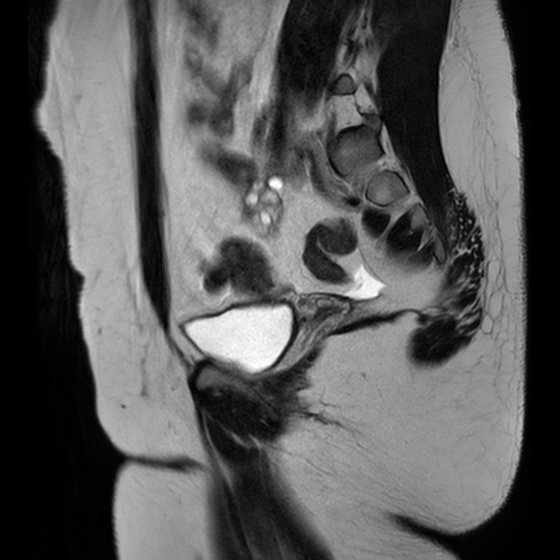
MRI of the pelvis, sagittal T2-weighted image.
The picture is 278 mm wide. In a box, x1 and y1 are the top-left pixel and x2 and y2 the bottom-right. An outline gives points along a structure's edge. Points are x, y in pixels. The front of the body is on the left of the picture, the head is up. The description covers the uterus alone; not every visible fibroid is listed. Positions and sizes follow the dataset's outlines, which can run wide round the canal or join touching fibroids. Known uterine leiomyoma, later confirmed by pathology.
Level: through the lateral part of the uterus. A 1.1 x 0.8 cm myoma is seen. It is hypointense to the myometrium on T2.
The whole uterus is seen at box x1=203 y1=238 x2=275 y2=297.
Myoma: box x1=209 y1=268 x2=226 y2=286.